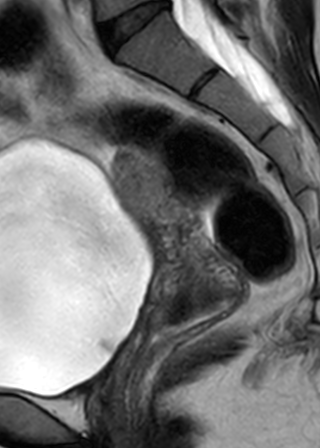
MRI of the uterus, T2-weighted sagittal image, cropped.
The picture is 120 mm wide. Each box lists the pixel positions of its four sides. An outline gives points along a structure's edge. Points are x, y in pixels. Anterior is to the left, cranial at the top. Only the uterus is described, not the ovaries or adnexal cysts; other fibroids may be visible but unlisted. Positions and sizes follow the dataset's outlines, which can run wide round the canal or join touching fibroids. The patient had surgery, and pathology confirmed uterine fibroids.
This image runs through the lateral part of the uterus, away from the endometrium.
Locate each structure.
The uterus lies at box left=113, top=147, right=245, bottom=328.